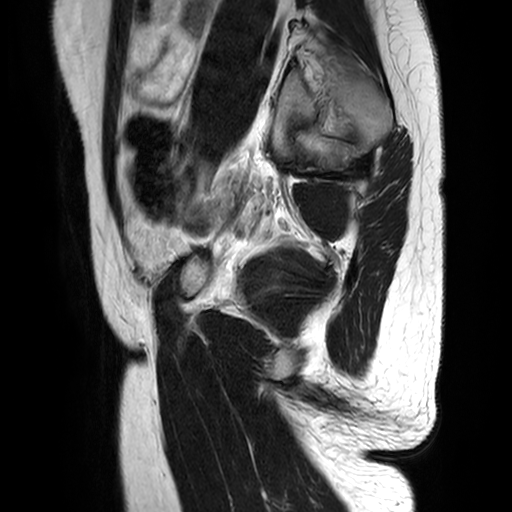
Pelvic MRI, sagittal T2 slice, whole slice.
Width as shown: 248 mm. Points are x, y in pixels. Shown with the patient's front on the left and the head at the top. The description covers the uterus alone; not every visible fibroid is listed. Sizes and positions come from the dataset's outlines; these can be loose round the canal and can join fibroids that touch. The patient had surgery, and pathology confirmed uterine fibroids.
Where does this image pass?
This image runs through the lateral part of the uterus.
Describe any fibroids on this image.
An 18 x 13 mm subserosal leiomyoma is seen at (196, 221). It is mostly exophytic. This slice cuts it off-center. On T2 it is hypointense relative to the myometrium.
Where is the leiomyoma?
(196, 221).